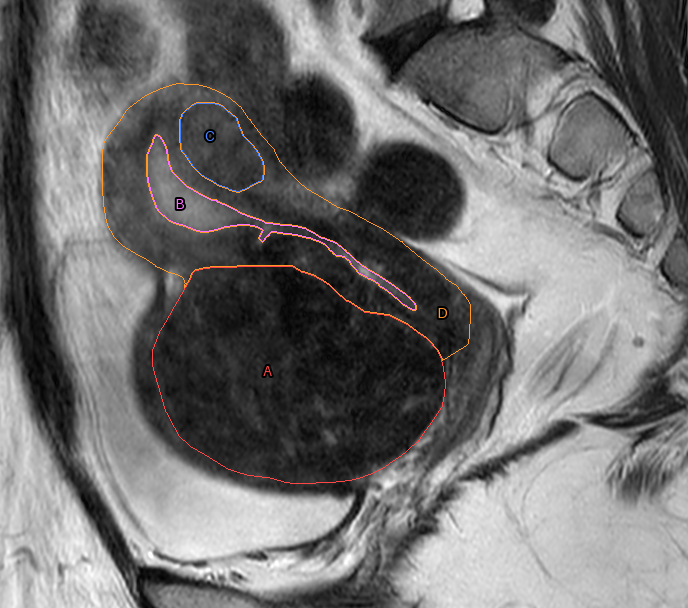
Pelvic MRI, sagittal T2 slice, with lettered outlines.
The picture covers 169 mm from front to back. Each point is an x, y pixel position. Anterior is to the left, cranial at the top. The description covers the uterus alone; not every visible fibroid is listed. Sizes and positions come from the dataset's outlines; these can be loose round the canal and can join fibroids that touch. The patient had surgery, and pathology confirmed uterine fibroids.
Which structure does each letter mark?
A: leiomyoma 1
B: endometrial and endocervical canal
C: leiomyoma 2
D: myometrium
The slice passes through the body of the uterus and its endometrium. Two leiomyomas are recorded on this image. Leiomyoma 1 at (268, 371): 7.3 x 5.3 cm, in the anterior body and isthmus, T2 hypointense to the myometrium. Leiomyoma 2 at (210, 136): 2.6 x 1.6 cm, high in the posterior body, near the fundus, T2 isointense to the myometrium.